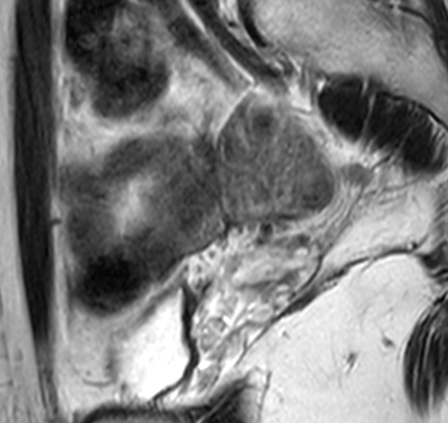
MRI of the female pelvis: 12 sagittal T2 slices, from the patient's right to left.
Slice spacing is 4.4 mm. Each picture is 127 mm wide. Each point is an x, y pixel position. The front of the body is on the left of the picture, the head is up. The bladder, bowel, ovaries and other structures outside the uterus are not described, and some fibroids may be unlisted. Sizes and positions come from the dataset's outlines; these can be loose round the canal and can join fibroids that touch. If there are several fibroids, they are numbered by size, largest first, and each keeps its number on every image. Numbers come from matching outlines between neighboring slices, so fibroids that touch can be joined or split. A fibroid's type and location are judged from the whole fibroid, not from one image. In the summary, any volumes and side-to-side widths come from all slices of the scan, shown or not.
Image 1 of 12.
The slice passes through the right lateral part of the uterus. At least one leiomyoma is seen. Leiomyoma 2 at (317, 187): 12 x 11 mm, intramural/subserosal, in the posterior body just above the isthmus. Leiomyoma 2 lies mostly within the myometrium and has a subserosal part.
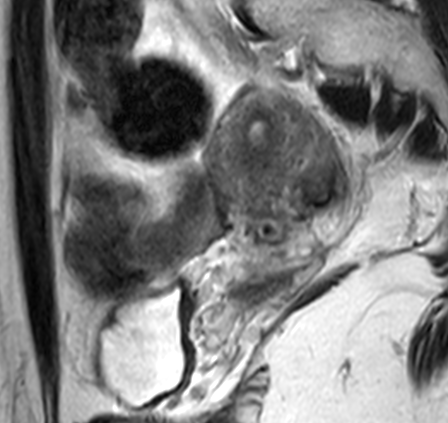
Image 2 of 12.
The plane lies through the myometrium, at the margin of the endometrial canal. At least one leiomyoma is seen. Leiomyoma 2 at (317, 182): 12 x 10 mm, intramural/subserosal, in the posterior body just above the isthmus.
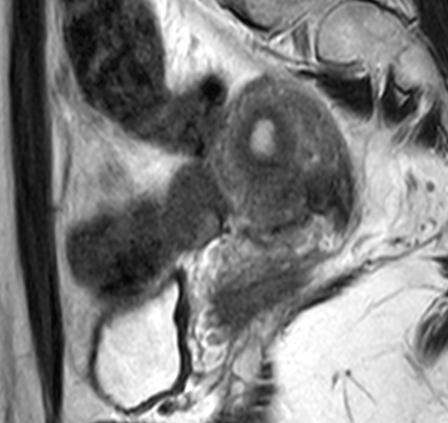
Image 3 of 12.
This image runs through the endometrial canal. At least one leiomyoma is seen. Leiomyoma 2 at (320, 190): 12 x 11 mm, intramural/subserosal, in the posterior body just above the isthmus.
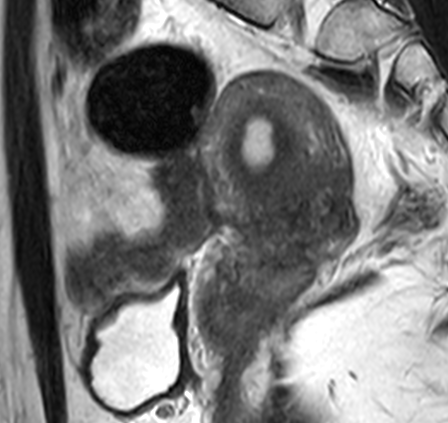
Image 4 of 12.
The plane lies through the body of the uterus and its endometrium. At least one leiomyoma is seen. Leiomyoma 1 at (317, 202): 25 x 21 mm, low in the posterior body, near the isthmus.
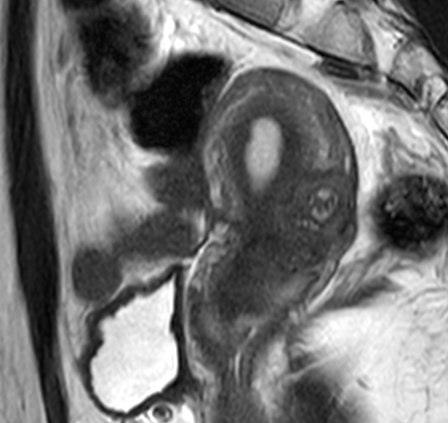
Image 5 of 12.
Level: through the body of the uterus and its endometrium. At least one leiomyoma is seen. Leiomyoma 1 at (322, 200): 20 x 17 mm, low in the posterior body, near the isthmus, T2 isointense to the myometrium.
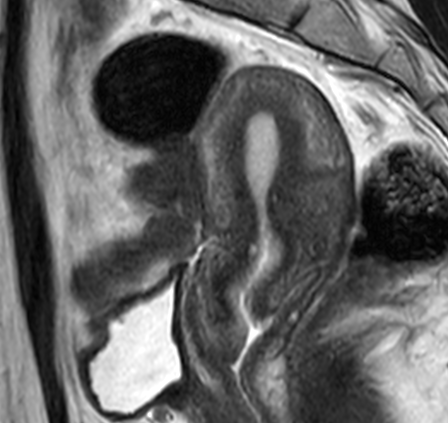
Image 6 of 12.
The plane lies through the endometrial and endocervical canals. One leiomyoma is recorded on this image. Leiomyoma 1 at (313, 206): 25 x 23 mm, in the posterior body just above the isthmus, T2 isointense to the myometrium.
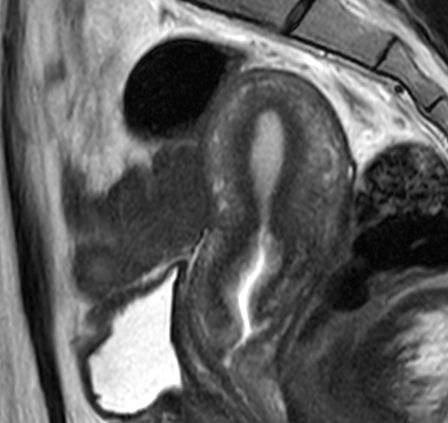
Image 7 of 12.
This image runs through the endometrial and endocervical canals.
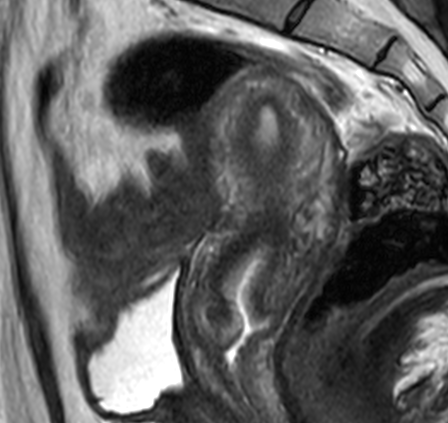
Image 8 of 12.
This image runs through the endometrial and endocervical canals.
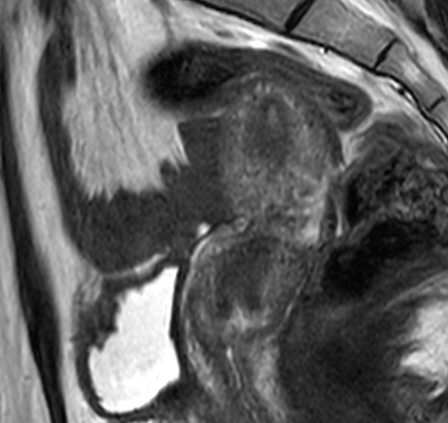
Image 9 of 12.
The slice passes through the edge of the endometrial canal.
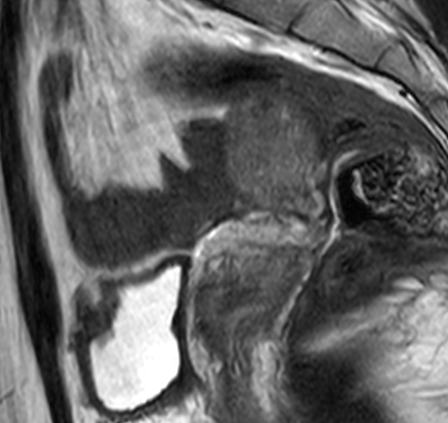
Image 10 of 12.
The plane lies through the left lateral part of the uterus, away from the endometrium.
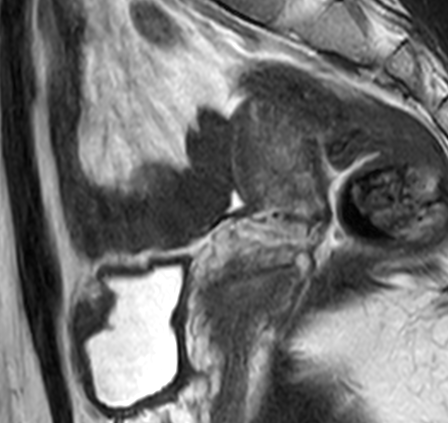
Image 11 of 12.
This image runs through the left lateral part of the uterus.
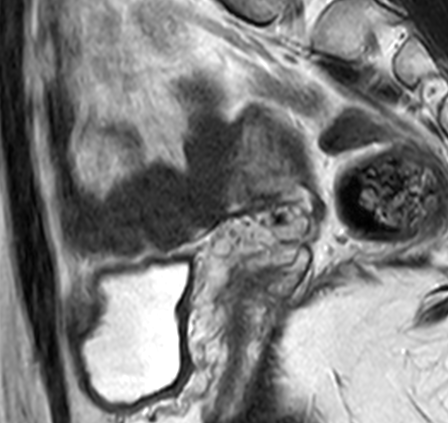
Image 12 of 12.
Level: through the left lateral part of the uterus.
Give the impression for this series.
- With any fibroids the uterus measures about 85 x 47 x 53 mm (two sagittal diameters x width) and 100 mL.
- At least two leiomyomas are recorded.
- Leiomyoma 1, the largest (image 6): 25 x 23 mm, in the posterior body just above the isthmus, T2 isointense to the myometrium.
- Leiomyoma 2 (image 1): 12 x 11 mm, intramural/subserosal, low in the posterior body, near the isthmus.
- Total leiomyoma volume is about 5 mL.